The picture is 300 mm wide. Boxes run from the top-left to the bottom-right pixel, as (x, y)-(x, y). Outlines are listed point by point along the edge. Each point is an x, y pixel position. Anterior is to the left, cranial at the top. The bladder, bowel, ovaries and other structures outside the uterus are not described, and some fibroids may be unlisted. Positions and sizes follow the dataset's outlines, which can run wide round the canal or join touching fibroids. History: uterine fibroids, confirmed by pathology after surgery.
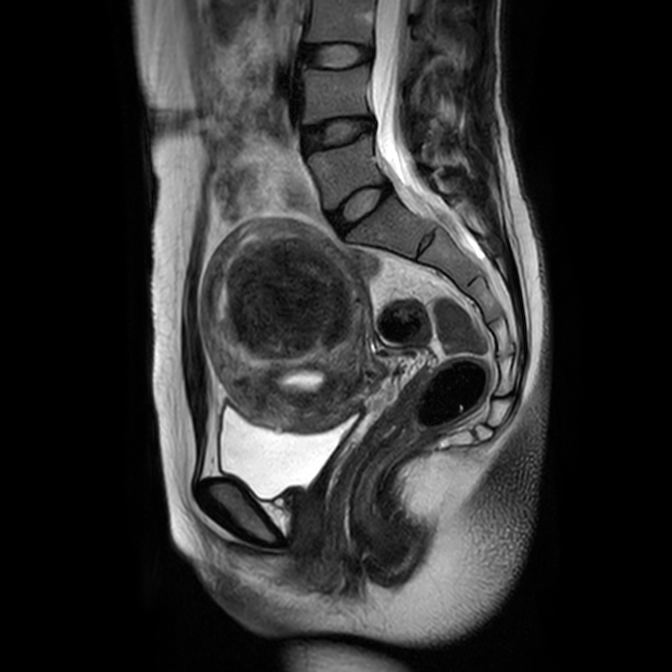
MRI of the female pelvis, sagittal T2-weighted image, whole slice.
This image runs through the body of the uterus and its endometrium. A 6.3 x 6.1 cm leiomyoma is seen in the posterior body and fundus. It is hypointense to the myometrium on T2.